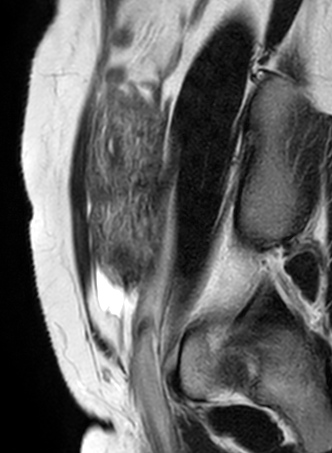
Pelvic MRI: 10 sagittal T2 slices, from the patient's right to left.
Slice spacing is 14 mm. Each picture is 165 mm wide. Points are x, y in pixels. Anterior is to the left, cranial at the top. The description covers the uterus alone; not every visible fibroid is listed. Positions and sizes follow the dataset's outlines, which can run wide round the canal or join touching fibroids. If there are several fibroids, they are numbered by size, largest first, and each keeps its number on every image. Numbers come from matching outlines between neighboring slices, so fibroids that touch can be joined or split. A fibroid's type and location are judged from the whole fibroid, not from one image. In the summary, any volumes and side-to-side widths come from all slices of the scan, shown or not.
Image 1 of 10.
The plane lies through the edge of the endometrial canal. At least one leiomyoma is seen. Leiomyoma 2: 13 x 10 mm, T2 hypointense to the myometrium. Points: myometrium (128, 189), endometrial canal (110, 142), leiomyoma 2 (122, 256).
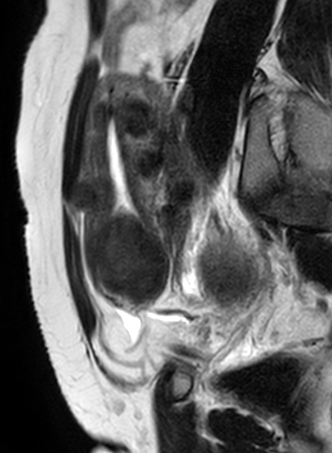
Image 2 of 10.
The plane lies through the body of the uterus and its endometrium. Seven leiomyomas are recorded on this image. Leiomyoma 1: 10 x 5 mm. Leiomyoma 2: 46 x 34 mm, transmural (submucosal/subserosal), T2 hypointense to the myometrium. Leiomyoma 3: 20 x 17 mm, in the posterior fundus, T2 hypointense to the myometrium. Leiomyoma 4: 15 x 13 mm, intramural, in the posterior body, T2 hypointense to the myometrium. Leiomyoma 5: 14 x 12 mm, intramural/subserosal, T2 hypointense to the myometrium. Leiomyoma 6: 14 x 12 mm, intramural, in the posterior body, T2 hypointense to the myometrium. Leiomyoma 8: 12 x 10 mm, T2 hypointense to the myometrium. Points: myometrium (175, 234), endometrial canal (124, 205), leiomyoma 1 (167, 209), leiomyoma 2 (130, 263), leiomyoma 3 (140, 117), leiomyoma 4 (147, 161), leiomyoma 5 (81, 194), leiomyoma 6 (183, 192), leiomyoma 8 (102, 111).
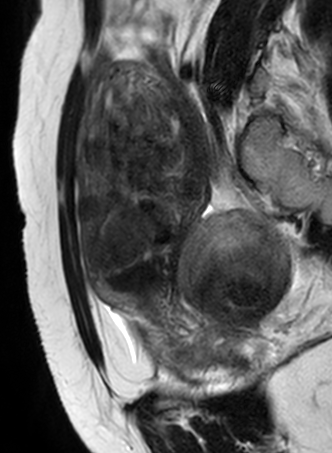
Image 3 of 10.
The plane lies through the myometrium beside the endometrial canal. At least two leiomyomas are seen. Leiomyoma 1: 101 x 62 mm, intramural/subserosal. Leiomyoma 7: 16 x 10 mm, intramural/subserosal, T2 hypointense to the myometrium. Points: myometrium (147, 288), leiomyoma 1 (139, 143), leiomyoma 7 (88, 206).
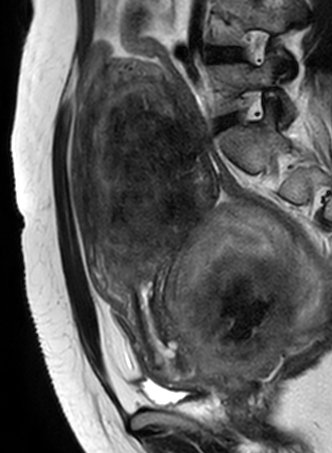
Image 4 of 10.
The plane lies through the endometrial and endocervical canals. One leiomyoma is recorded on this image. Leiomyoma 1: 102 x 64 mm, intramural/subserosal. There are nabothian cysts, up to 6 mm. Points: myometrium (117, 74), endocervical canal (168, 363), leiomyoma 1 (145, 159), nabothian cyst (169, 353), nabothian cyst (172, 344), nabothian cyst (150, 283), nabothian cyst (142, 306).
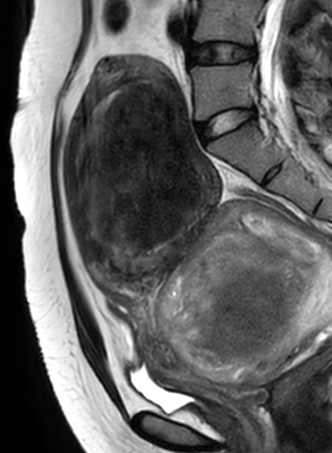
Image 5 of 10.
The plane lies through the body of the uterus and its endometrium. At least one leiomyoma is seen. Leiomyoma 1: 84 x 66 mm, intramural/subserosal, T2 hypointense to the myometrium. Points: myometrium (129, 276), endometrial canal (105, 101), leiomyoma 1 (139, 187).
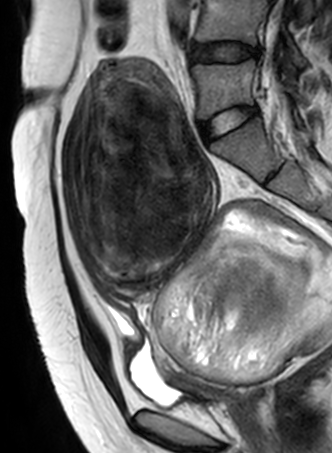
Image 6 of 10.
Level: through the left lateral part of the uterus. One leiomyoma is recorded on this image. Leiomyoma 1: 102 x 70 mm, intramural/subserosal. Points: myometrium (125, 288), leiomyoma 1 (141, 188).
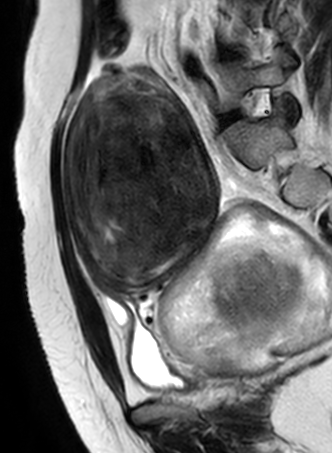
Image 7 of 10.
The slice passes through the left lateral part of the uterus. One leiomyoma is recorded on this image. Leiomyoma 1: 96 x 72 mm, intramural/subserosal, T2 hypointense to the myometrium. Points: myometrium (140, 81), leiomyoma 1 (142, 192).
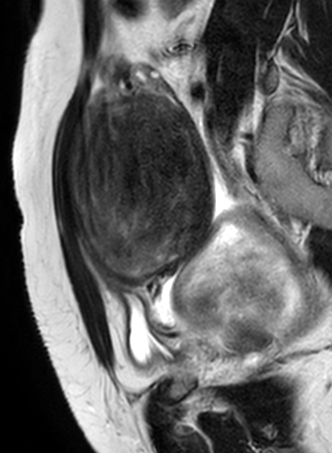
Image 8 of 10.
This image runs through the left lateral part of the uterus, away from the endometrium. One leiomyoma is recorded on this image. Leiomyoma 1: 91 x 77 mm, intramural/subserosal. Points: myometrium (109, 94), leiomyoma 1 (143, 196).
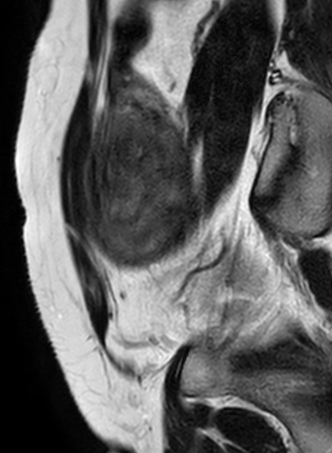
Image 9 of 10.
The slice passes through the left lateral part of the uterus, away from the endometrium. One leiomyoma is recorded on this image. Leiomyoma 1: 62 x 42 mm, intramural/subserosal. Points: myometrium (190, 195), leiomyoma 1 (139, 175).
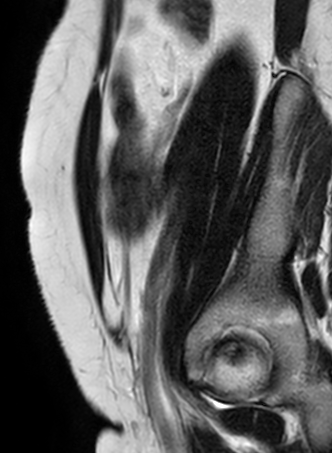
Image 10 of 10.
This image runs through a fibroid, away from the endometrium. One leiomyoma is recorded on this image. Leiomyoma 1: 37 x 23 mm, T2 hypointense to the myometrium. Points: leiomyoma 1 (134, 180).
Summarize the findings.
- With any fibroids the uterus measures about 162 x 75 x 140 mm (two sagittal diameters x width) and 750 mL.
- At least ten leiomyomas are recorded.
- Leiomyoma 1, the largest (image 7): 96 x 72 mm, intramural/subserosal, T2 hypointense to the myometrium.
- Leiomyoma 2 (image 2): 46 x 34 x 28 mm, transmural (submucosal/subserosal), T2 hypointense to the myometrium.
- Leiomyoma 3 (image 2): 20 x 17 mm, at the posterior fundus, T2 hypointense to the myometrium.
- Total leiomyoma volume is about 435 mL.
- Nabothian cysts are present, up to 6 mm.